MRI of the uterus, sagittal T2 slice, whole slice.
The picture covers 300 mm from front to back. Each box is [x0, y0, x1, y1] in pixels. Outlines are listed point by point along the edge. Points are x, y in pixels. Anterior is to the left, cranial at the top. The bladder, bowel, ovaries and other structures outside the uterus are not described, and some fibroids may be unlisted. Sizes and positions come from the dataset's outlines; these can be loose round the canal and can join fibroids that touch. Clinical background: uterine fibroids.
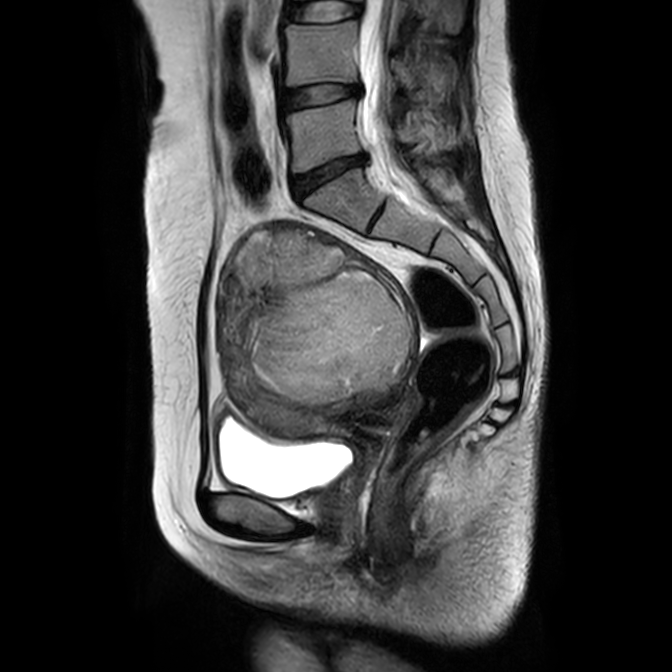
Level: through the endocervical canal, with the endometrium out of plane. A myoma measures 9.4 x 7.2 cm. It is of intermediate signal on T2.
The whole uterus lies at outline 275,216 313,225 353,247 392,277 417,312 411,405 369,467 363,467 355,442 336,436 272,434 227,398 225,377 213,351 218,278 238,237.
The endocervical canal lies at outline 357,422 362,422 366,425 370,425 379,429 391,430 393,431 393,433 389,436 380,436 375,432 357,426.
The myoma lies at outline 272,228 298,228 335,244 345,263 373,273 406,308 412,352 400,380 379,398 303,407 262,390 251,379 240,346 267,294 237,279 232,258 252,232.